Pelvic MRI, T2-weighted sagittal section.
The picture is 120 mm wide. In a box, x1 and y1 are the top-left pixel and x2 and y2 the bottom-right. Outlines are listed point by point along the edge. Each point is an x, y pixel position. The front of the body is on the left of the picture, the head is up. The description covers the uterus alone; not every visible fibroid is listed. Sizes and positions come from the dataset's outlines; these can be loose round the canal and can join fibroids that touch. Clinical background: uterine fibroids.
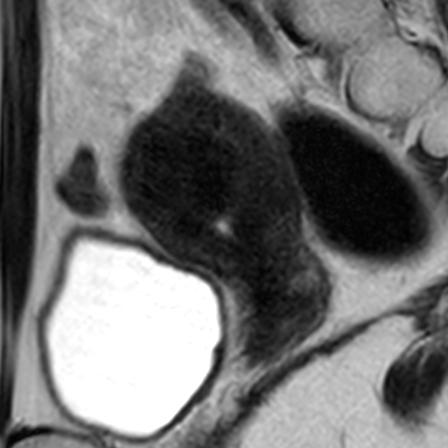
Level: through the canal at the isthmus. A 3.0 x 2.6 cm intramural fibroid is seen. On T2 it is hypointense relative to the myometrium.
Uterus with any fibroids: box x1=123 y1=90 x2=327 y2=336.
The canal at the isthmus occupies outline 232,209 229,224 235,239 229,234 220,232 207,222 222,219.
The fibroid lies at box x1=138 y1=125 x2=241 y2=221.